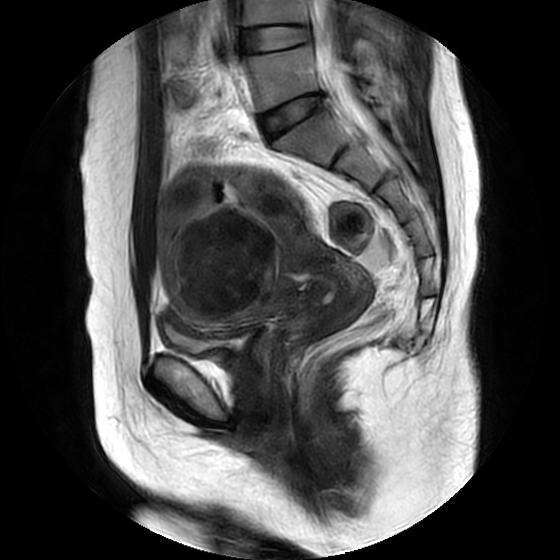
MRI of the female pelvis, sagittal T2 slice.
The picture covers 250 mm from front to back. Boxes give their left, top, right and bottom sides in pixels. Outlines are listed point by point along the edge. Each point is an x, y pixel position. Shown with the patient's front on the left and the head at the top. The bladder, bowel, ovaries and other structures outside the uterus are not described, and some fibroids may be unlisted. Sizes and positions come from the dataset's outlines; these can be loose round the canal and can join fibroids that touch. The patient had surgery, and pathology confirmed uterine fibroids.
Findings: The slice passes along the endocervical canal and up the endometrial canal. The uterus lies anteverted. The uterus is 102 x 78 mm on this image, leiomyomas included. This slice shows at least four leiomyomas. Leiomyoma 1: 52 x 41 mm, transmural (submucosal/subserosal), in the anterior body, T2 hypointense to the myometrium. Leiomyoma 2: 16 x 10 mm, intramural, in the posterior uterine body, T2 hypointense to the myometrium. Leiomyoma 3: 12 x 9 mm, at the anterior fundus, T2 hypointense to the myometrium. Leiomyoma 4: 11 x 8 mm, submucosal.
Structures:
- Uterus with any fibroids: outline (189, 163) (251, 164) (284, 177) (307, 202) (322, 241) (360, 268) (365, 285) (361, 306) (338, 322) (294, 337) (284, 334) (281, 319) (213, 328) (185, 320) (162, 283) (158, 209) (174, 175)
- Endocervical canal: outline (306, 272) (311, 273) (313, 276) (320, 275) (334, 283) (335, 292) (330, 301) (327, 303) (322, 302) (323, 298) (331, 289) (327, 282) (319, 279) (305, 279) (302, 281) (297, 281) (288, 276) (282, 275) (288, 273) (298, 275)
- Endometrial canal: box left=222, top=183, right=237, bottom=203
- Leiomyoma 1: outline (221, 208) (234, 209) (261, 227) (270, 238) (270, 254) (257, 296) (238, 313) (207, 321) (179, 292) (174, 263) (187, 224)
- Leiomyoma 2: outline (271, 193) (277, 193) (287, 199) (292, 208) (291, 212) (288, 214) (263, 212) (257, 202) (258, 199) (265, 194)
- Leiomyoma 3: box left=174, top=181, right=196, bottom=201
- Leiomyoma 4: box left=211, top=179, right=224, bottom=202
Impression: Uterine leiomyomas; the largest on this image measures 52 x 41 mm.